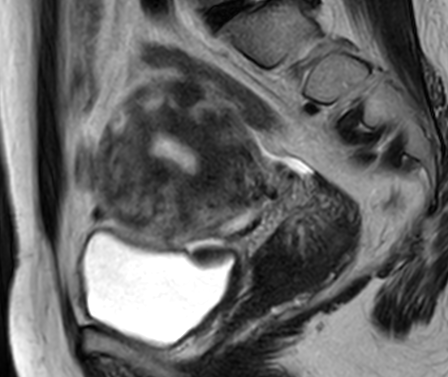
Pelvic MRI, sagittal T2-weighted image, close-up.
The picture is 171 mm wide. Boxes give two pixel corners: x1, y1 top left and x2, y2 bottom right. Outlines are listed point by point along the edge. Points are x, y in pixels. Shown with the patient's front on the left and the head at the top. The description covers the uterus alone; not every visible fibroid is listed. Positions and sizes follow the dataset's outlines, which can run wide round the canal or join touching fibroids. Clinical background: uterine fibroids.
Findings: Level: through the body of the uterus and its endometrium. At least two myomas are seen. Myoma 1 at (185, 93): 1.3 x 1.0 cm, intramural/subserosal, at the posterior fundus, T2 hypointense to the myometrium. Myoma 2 at (205, 254): 1.1 x 0.8 cm. Myoma 1 lies 12 mm from the endometrium.
Impression: Multiple uterine myomas, the largest 1.3 x 1.0 cm in this plane.